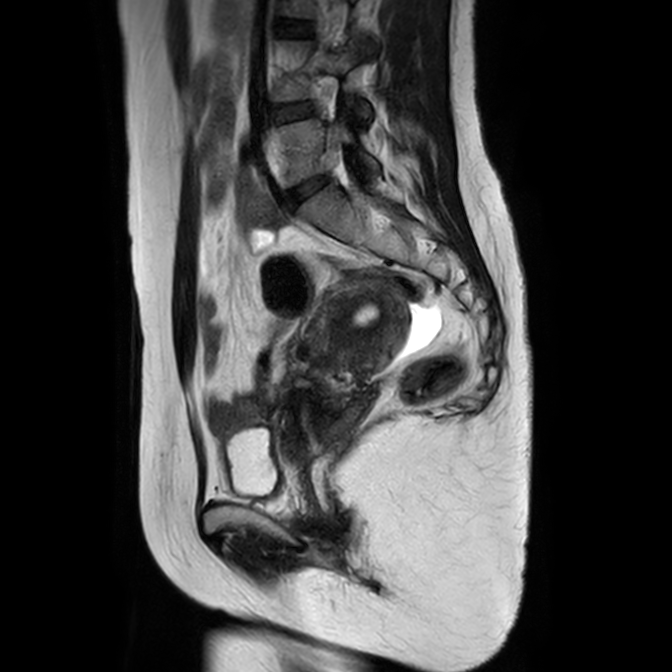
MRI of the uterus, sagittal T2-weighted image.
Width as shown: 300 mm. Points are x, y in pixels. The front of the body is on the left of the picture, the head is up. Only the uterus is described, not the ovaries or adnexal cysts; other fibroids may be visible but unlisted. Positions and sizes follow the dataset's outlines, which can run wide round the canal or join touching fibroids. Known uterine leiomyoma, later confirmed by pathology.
The slice passes along the endocervical canal and up the endometrial canal. An intramural leiomyoma in the anterior body just above the isthmus at (302, 352) measures 9 x 7 mm.